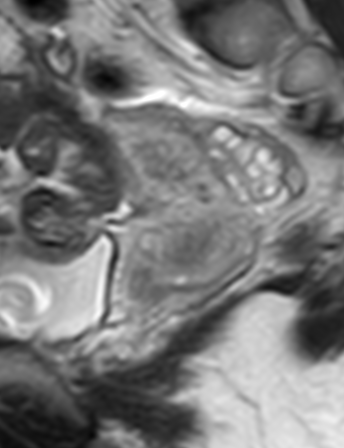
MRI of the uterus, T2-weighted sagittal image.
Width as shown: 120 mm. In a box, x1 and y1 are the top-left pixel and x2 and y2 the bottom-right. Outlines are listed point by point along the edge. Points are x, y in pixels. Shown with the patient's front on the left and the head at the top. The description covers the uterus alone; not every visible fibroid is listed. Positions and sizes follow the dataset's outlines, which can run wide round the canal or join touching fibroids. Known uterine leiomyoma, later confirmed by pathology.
The plane lies through the lateral part of the uterus. A 4 mm nabothian cyst is seen.
The uterus occupies box x1=106 y1=111 x2=255 y2=285.
The nabothian cyst is seen at box x1=176 y1=275 x2=185 y2=283.